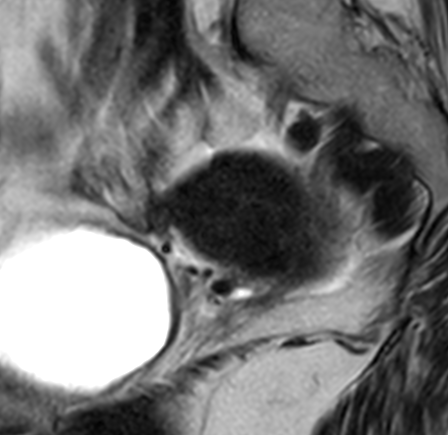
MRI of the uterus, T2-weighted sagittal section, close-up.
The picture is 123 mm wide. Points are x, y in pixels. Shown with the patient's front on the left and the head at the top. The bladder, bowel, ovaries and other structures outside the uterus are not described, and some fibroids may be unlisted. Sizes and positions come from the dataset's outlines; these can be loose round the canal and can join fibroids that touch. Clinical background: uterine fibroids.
The plane lies through fibroid tissue at the edge of the uterus. There is a 4.3 x 3.4 cm leiomyoma. This slice cuts it off-center. It is T2 hypointense to the myometrium.
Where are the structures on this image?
Leiomyoma: (247, 213).